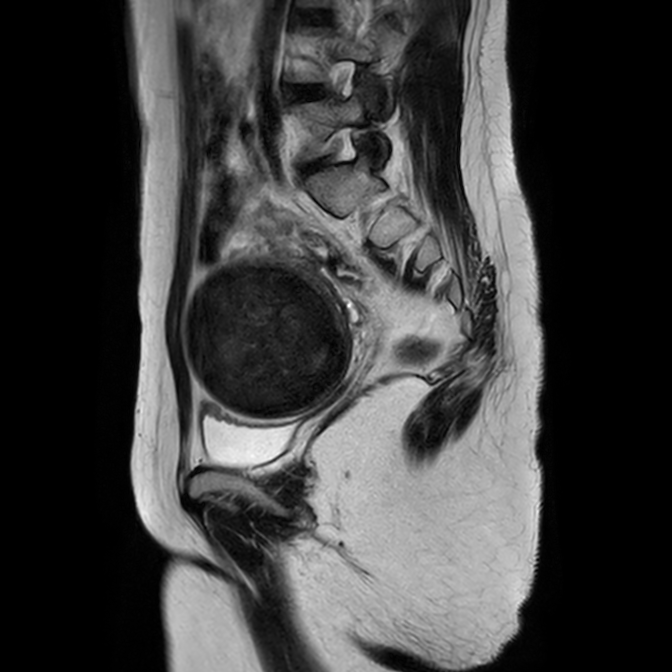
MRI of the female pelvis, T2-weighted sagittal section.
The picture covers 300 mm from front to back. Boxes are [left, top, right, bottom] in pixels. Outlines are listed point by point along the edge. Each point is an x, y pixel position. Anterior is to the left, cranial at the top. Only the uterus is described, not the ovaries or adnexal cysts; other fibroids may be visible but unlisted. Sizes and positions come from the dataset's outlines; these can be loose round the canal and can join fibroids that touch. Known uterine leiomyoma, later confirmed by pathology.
The slice passes through the lateral part of the uterus, away from the endometrium. There is a 7.4 x 6.5 cm intramural/subserosal myoma. It lies mostly within the myometrium and has a subserosal part. It is T2 hypointense to the myometrium.